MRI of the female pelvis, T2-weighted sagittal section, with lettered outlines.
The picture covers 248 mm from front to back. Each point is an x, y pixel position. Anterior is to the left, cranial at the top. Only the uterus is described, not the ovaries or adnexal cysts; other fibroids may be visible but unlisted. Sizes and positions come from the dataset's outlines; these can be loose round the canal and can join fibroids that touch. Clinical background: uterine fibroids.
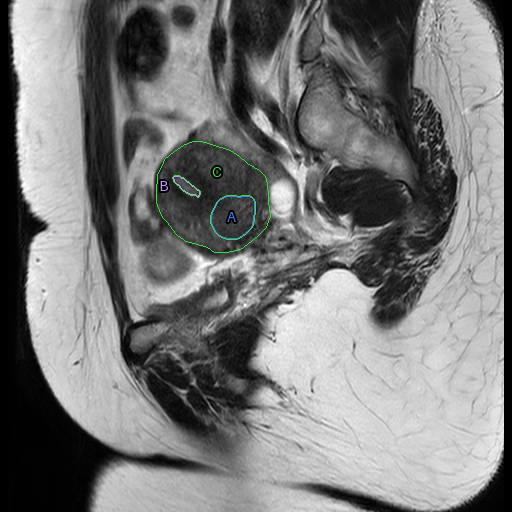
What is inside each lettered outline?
A: fibroid
B: endometrium
C: myometrium
The slice passes through the body of the uterus and its endometrium. There is a 24 x 21 mm intramural fibroid at (232, 217). It is about isointense to the myometrium on T2.